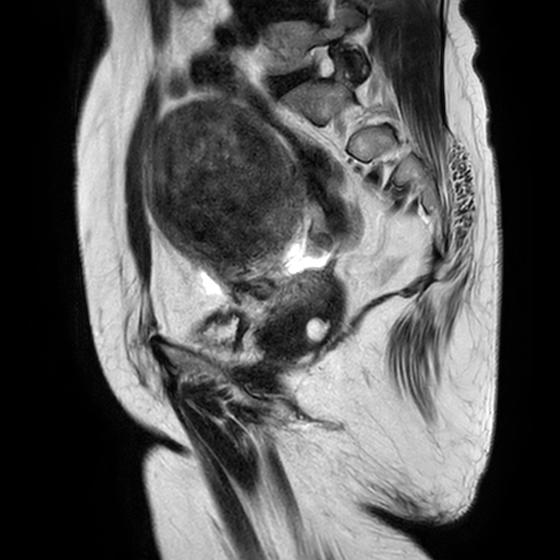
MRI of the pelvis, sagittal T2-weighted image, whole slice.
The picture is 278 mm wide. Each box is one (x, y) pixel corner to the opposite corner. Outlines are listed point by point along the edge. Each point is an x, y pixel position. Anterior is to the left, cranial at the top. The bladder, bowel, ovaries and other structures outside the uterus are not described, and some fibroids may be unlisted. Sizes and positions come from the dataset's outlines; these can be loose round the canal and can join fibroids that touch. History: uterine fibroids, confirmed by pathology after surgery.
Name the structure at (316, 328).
Nabothian cyst.
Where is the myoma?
Box (155, 118) to (291, 255).
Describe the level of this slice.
Level: through the lateral part of the uterus.
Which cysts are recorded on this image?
There is a nabothian cyst of 13 mm.
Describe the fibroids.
There is a 77 x 64 mm intramural myoma.